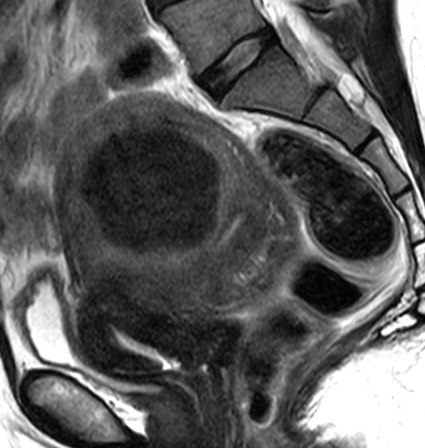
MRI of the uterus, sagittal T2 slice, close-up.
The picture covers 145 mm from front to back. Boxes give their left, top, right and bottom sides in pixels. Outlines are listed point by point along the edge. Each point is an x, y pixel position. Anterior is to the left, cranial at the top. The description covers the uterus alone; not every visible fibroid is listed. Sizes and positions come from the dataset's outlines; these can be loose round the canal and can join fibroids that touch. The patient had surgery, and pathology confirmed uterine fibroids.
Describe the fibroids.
There is a 4.9 x 4.6 cm intramural myoma in the anterior body. On T2 it is hypointense relative to the myometrium.
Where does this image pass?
The slice passes through the endocervical canal and the edge of the endometrial canal.
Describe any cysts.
At least two nabothian cysts are seen, the largest 4 mm.
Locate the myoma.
Box left=84, top=129, right=220, bottom=257.